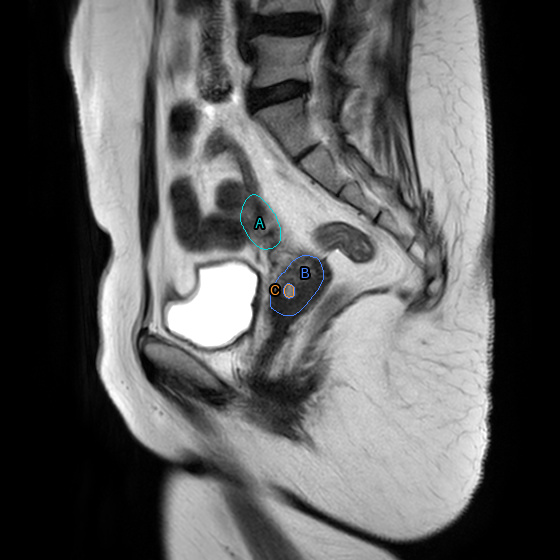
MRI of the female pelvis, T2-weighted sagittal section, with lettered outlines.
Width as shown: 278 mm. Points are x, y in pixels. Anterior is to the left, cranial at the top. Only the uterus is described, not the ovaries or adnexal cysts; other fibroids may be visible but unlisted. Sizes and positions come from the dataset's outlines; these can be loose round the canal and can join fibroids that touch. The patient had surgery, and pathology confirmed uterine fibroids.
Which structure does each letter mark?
A: myometrium
B: myometrium
C: nabothian cyst
The plane lies through the lateral part of the uterus. There is a nabothian cyst of 7 mm.